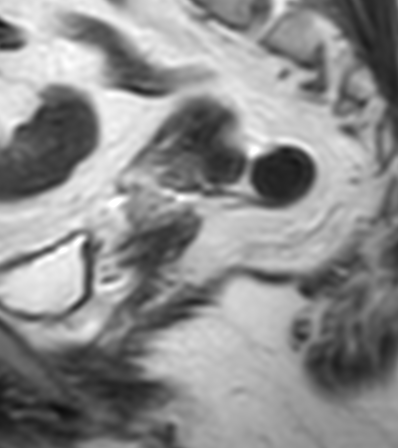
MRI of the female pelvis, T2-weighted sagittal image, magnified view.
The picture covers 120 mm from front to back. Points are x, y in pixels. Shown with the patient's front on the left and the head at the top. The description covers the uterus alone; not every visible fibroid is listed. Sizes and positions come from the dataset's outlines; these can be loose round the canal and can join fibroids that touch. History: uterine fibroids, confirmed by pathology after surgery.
The plane lies through a fibroid, away from the endometrium. A 20 x 18 mm myoma is seen at (287, 176).